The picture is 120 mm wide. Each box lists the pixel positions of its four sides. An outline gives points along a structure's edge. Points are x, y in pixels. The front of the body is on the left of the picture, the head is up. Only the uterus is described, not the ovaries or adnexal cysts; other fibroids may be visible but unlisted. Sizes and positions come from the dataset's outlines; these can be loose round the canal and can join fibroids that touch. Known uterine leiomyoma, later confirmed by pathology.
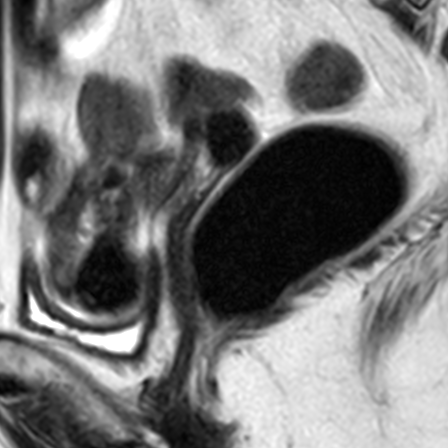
MRI of the female pelvis, T2-weighted sagittal image, close-up.
The slice passes through a fibroid, away from the endometrium. There is a 1.6 x 1.4 cm fibroid. It is T2 hypointense to the myometrium.
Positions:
- Fibroid: box left=207, top=109, right=253, bottom=166